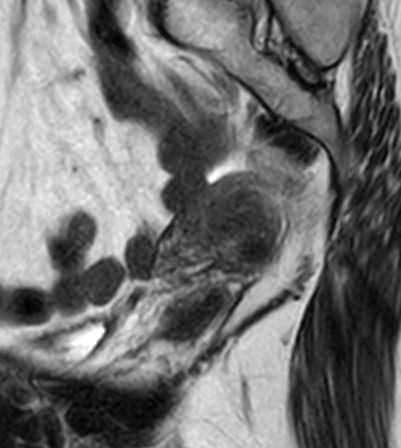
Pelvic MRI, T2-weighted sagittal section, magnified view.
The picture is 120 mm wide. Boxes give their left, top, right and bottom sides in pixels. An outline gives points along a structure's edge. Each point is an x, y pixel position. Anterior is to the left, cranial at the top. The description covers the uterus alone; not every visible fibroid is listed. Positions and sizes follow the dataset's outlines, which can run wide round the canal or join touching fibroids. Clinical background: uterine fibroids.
This image runs through the lateral part of the uterus, away from the endometrium. There is a 1.0 x 1.0 cm intramural/subserosal leiomyoma at (253, 246). It bulges the serosal contour. On T2 it is hypointense relative to the myometrium.